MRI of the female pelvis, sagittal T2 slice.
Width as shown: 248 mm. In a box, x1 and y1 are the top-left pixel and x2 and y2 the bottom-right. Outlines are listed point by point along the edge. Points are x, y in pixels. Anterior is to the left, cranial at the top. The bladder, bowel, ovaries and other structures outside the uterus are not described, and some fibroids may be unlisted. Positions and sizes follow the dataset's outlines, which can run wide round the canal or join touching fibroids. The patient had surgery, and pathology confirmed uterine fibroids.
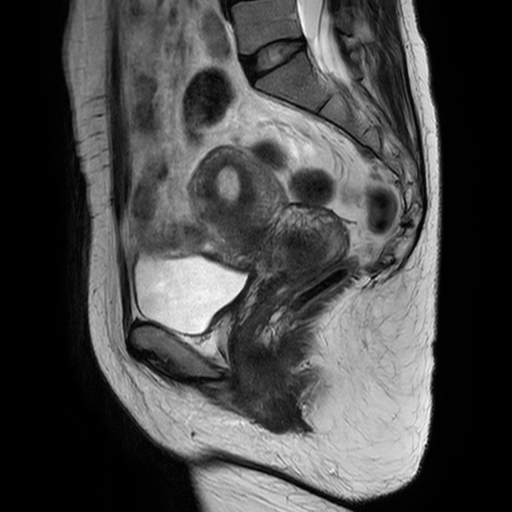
The slice passes through the body of the uterus and its endometrium.
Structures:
- Whole uterus: box x1=189 y1=147 x2=341 y2=271
- Endometrium: box x1=217 y1=166 x2=239 y2=200